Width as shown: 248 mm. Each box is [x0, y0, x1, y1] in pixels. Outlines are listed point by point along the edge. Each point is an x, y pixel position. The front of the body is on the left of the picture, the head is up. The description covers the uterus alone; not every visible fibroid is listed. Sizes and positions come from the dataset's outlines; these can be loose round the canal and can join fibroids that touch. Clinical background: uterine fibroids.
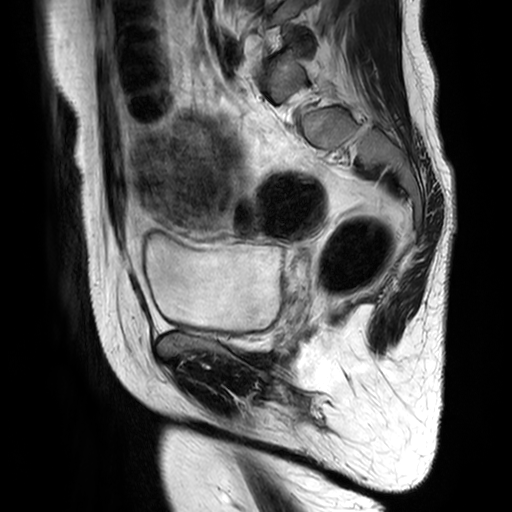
MRI of the pelvis, T2-weighted sagittal image.
This image runs through the lateral part of the uterus.
The uterus with any fibroids is seen at outline 178,108 210,115 242,157 243,188 231,209 231,233 212,242 165,228 135,192 133,143 144,130 168,125.